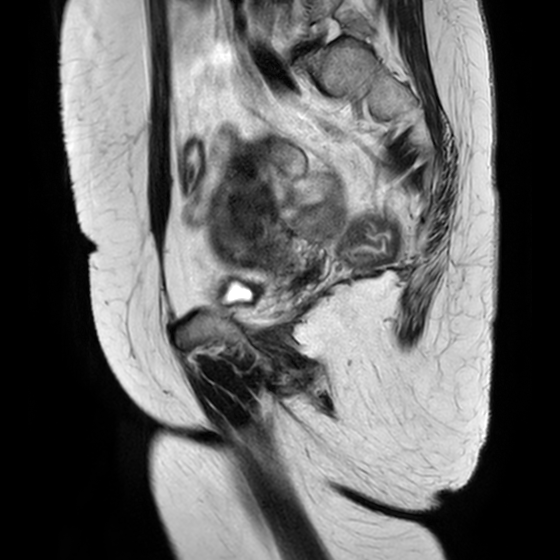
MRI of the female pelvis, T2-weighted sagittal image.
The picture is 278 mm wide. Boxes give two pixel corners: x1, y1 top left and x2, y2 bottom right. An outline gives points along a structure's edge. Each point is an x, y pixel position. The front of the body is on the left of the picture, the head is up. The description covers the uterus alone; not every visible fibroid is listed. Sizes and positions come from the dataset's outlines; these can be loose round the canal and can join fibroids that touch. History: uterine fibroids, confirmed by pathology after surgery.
The plane lies through the lateral part of the uterus, away from the endometrium. There is a 16 x 13 mm fibroid. It is larger on neighboring slices. It is T2 hypointense to the myometrium.
The uterus lies at box x1=208 y1=153 x2=294 y2=267.
The fibroid lies at box x1=226 y1=157 x2=256 y2=180.